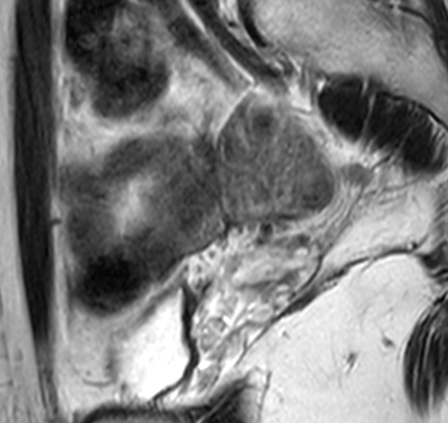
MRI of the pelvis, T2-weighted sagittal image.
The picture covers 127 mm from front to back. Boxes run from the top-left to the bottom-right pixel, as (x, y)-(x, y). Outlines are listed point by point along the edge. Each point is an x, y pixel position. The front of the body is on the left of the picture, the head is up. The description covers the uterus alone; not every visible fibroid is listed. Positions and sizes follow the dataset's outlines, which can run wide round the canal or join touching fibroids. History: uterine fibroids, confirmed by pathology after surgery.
The plane lies through the lateral part of the uterus. There is a 1.2 x 1.1 cm intramural/subserosal fibroid.
[{"name": "whole uterus", "at": "outline (248, 94) (271, 101) (301, 123) (325, 156) (332, 195) (320, 212) (279, 224) (235, 223) (226, 216) (217, 144) (231, 113)"}, {"name": "fibroid", "at": "outline (317, 168) (325, 168) (332, 176) (332, 195) (325, 207) (310, 207) (301, 200) (301, 175)"}]